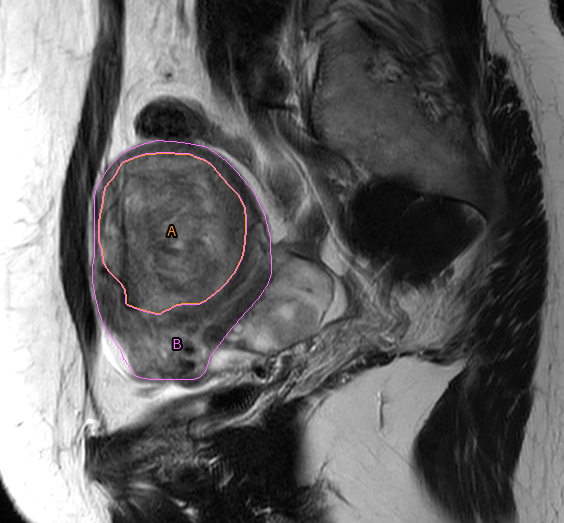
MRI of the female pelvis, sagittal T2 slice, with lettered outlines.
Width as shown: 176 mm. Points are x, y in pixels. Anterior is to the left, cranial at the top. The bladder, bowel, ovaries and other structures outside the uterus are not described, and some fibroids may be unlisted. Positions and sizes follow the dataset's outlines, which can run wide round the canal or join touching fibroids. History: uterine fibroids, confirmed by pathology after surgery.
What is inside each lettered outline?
A: fibroid
B: myometrium
The plane lies through the lateral part of the uterus, away from the endometrium. There is a 5.1 x 4.8 cm fibroid.